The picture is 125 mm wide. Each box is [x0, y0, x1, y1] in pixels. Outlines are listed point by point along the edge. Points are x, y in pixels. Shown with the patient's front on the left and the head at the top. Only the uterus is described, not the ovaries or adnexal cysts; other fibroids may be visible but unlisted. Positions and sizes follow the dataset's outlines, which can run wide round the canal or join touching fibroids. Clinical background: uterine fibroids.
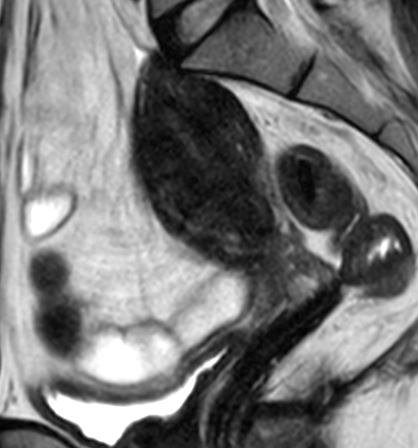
Pelvic MRI, T2-weighted sagittal section, magnified view.
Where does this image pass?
The plane lies through the body of the uterus and its endometrium.
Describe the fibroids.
Two fibroids are recorded on this image. Fibroid 1 at (221, 100): 14 x 6 mm, intramural/subserosal, high in the posterior body, near the fundus, T2 hypointense to the myometrium. Fibroid 2 at (169, 145): 9 x 7 mm. Fibroid 1 lies mostly within the myometrium and has a subserosal part.
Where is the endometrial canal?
Outline 166,111 169,111 183,126 196,146 199,159 184,146 171,128.